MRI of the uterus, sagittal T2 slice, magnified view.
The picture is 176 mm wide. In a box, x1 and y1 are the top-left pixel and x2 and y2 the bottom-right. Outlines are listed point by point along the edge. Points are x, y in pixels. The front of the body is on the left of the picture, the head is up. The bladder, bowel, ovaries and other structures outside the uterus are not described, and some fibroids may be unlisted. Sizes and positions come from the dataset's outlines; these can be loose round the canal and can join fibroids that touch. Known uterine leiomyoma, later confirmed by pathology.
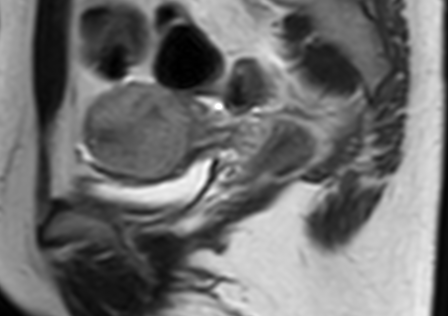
The slice passes through the lateral part of the uterus.
On this image:
- Uterus with any fibroids: outline 123,85 150,85 170,91 191,108 196,120 194,141 164,175 133,173 93,154 85,133 87,114 97,102